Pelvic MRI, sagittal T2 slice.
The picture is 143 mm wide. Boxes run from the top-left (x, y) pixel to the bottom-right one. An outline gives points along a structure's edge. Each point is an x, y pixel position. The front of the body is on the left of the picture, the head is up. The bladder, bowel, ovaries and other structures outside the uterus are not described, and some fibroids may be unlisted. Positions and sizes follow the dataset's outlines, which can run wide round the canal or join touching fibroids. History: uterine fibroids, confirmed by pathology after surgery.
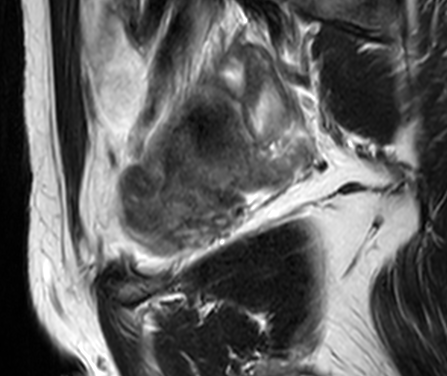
The slice passes through the lateral part of the uterus, away from the endometrium. This slice shows at least two leiomyomas. Leiomyoma 1: 16 x 14 mm, T2 hypointense to the myometrium. Leiomyoma 2: 13 x 10 mm, intramural/subserosal. Leiomyoma 1 is larger on neighboring slices.
The whole uterus is seen at box (118, 90) to (249, 254).
Leiomyoma 1 occupies box (188, 108) to (233, 149).
Leiomyoma 2: box (118, 165) to (152, 199).